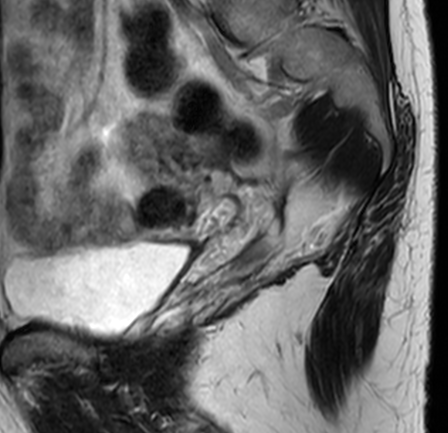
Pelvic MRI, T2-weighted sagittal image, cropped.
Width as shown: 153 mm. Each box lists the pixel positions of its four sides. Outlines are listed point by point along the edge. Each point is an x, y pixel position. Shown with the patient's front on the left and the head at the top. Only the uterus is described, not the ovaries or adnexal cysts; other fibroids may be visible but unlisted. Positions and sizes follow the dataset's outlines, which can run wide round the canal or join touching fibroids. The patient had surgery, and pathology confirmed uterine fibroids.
This image runs through the lateral part of the uterus. A subserosal myoma measures 1.6 x 1.4 cm. More than half of it projects beyond the myometrium. It is T2 hypointense to the myometrium.
Uterus with any fibroids: outline (146, 119) (159, 119) (177, 129) (204, 158) (210, 172) (203, 203) (186, 206) (177, 221) (165, 226) (153, 226) (139, 217) (141, 203) (153, 186) (138, 166) (131, 139).
Myoma: outline (160, 186) (169, 186) (173, 189) (179, 195) (183, 209) (177, 221) (165, 226) (153, 226) (139, 217) (139, 207) (148, 192).